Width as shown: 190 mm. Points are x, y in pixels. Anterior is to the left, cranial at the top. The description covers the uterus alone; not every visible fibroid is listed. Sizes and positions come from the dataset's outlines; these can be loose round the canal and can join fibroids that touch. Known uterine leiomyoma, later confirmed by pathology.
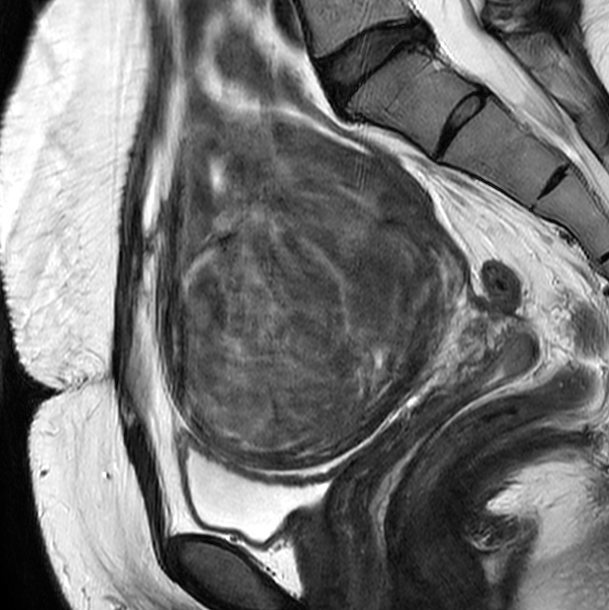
MRI of the pelvis, sagittal T2 slice.
This image runs through the endometrial canal. There is an 88 x 77 mm fibroid in the anterior body. It is about isointense to the myometrium on T2.
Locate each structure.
The myometrium is seen at (260, 146).
The endometrium is seen at (217, 165).
The fibroid lies at (305, 299).